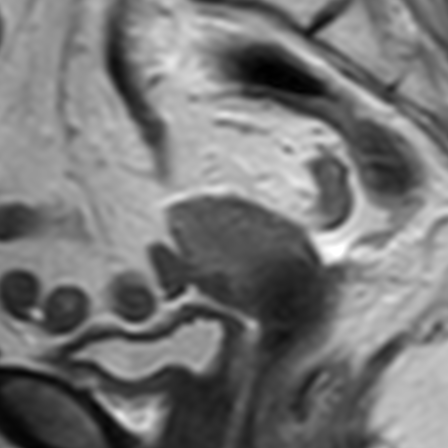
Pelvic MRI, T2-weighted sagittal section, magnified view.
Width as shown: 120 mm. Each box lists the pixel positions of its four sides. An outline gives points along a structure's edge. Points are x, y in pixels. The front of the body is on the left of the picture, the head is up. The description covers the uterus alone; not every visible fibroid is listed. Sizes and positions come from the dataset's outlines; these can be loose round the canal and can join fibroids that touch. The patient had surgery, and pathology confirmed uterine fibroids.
Findings: The slice passes through the lateral part of the uterus. A 10 x 9 mm leiomyoma is seen at (218, 288). It is T2 hypointense to the myometrium.
Impression: Uterine leiomyoma, 10 x 9 mm in this plane.